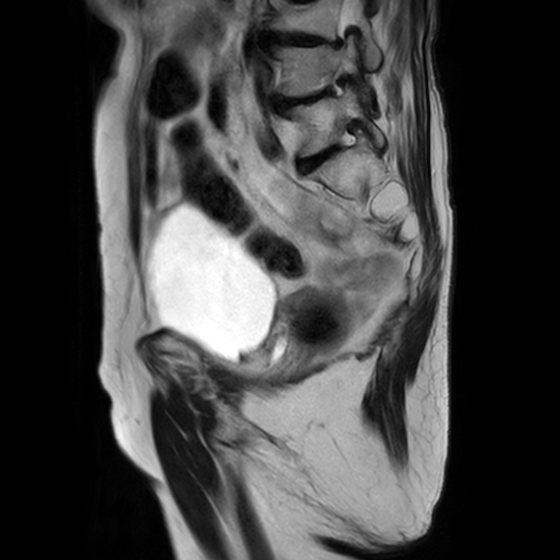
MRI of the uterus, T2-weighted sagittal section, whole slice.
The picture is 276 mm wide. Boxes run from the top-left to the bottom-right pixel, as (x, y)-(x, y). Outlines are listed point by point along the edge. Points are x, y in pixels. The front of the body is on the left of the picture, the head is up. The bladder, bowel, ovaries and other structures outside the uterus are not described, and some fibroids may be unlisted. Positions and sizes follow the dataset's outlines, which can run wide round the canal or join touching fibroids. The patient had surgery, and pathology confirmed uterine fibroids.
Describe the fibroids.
An intramural fibroid at (319, 325) measures 22 x 20 mm. It is larger on neighboring slices. It is T2 hypointense to the myometrium.
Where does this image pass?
Level: through the lateral part of the uterus.
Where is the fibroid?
Box (295, 305)-(339, 345).